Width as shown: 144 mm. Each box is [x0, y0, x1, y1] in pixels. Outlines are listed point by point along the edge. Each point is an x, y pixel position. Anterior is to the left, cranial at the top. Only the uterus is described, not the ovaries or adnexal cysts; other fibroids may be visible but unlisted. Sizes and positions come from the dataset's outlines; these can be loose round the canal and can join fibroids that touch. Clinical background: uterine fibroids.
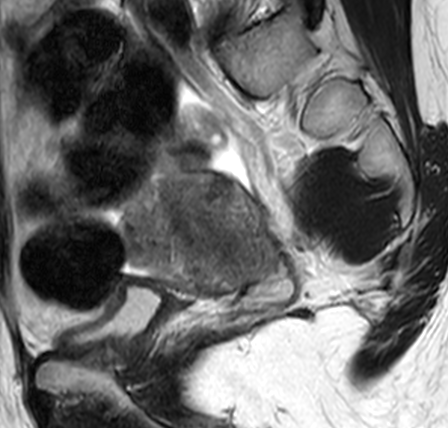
Pelvic MRI, sagittal T2-weighted image.
Findings: Level: through the lateral part of the uterus, away from the endometrium. A 12 x 11 mm subserosal myoma is seen at (193, 157).
Impression: Subserosal uterine myoma, 12 x 11 mm in this plane.